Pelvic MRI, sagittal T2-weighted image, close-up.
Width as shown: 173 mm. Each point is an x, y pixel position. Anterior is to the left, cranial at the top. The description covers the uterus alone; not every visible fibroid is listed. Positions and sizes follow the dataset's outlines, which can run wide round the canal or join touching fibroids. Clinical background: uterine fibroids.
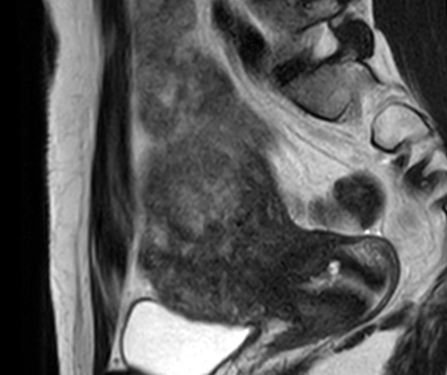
The slice passes through the endocervical canal, with the endometrium out of plane. A 5 mm nabothian cyst is seen.
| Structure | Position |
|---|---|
| myometrium | (217, 245) |
| endocervical canal | (327, 277) |
| nabothian cyst | (334, 266) |